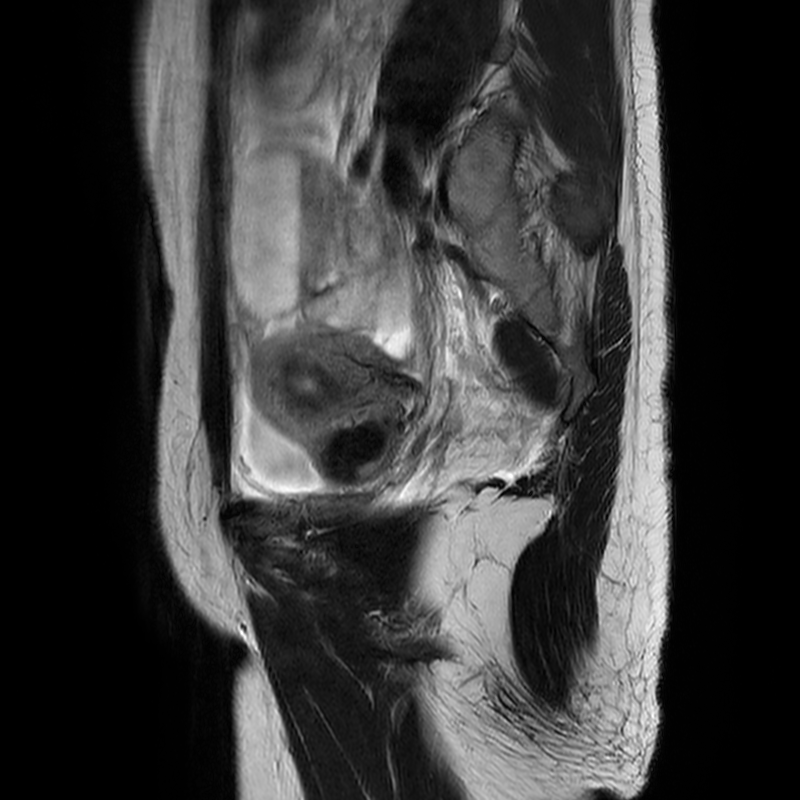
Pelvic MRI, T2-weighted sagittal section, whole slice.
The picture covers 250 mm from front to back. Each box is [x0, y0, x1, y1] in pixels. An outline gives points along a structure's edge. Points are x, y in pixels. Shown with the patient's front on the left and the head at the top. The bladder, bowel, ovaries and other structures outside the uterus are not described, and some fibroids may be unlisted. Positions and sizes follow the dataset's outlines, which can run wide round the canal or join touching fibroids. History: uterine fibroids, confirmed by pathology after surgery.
The plane lies through the body of the uterus and its endometrium. There is a 2.6 x 1.9 cm intramural leiomyoma low in the anterior body, near the isthmus. On T2 it is hypointense relative to the myometrium.
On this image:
- Uterus with any fibroids: box [247, 318, 424, 490]
- Endometrial canal: box [286, 375, 319, 393]
- Leiomyoma: box [312, 414, 391, 484]